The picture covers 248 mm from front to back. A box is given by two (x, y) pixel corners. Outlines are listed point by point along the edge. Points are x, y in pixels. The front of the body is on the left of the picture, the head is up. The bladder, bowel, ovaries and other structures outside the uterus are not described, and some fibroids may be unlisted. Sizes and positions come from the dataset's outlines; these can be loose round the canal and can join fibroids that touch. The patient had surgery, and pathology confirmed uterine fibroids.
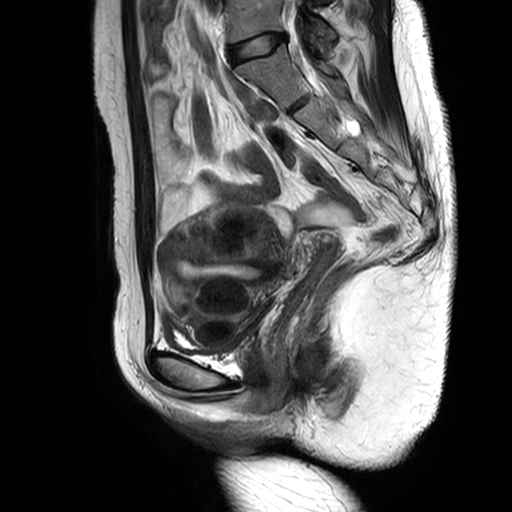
MRI of the female pelvis, sagittal T2-weighted image.
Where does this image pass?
This image runs through the body of the uterus and its endometrium.
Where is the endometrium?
Box (174, 260)-(260, 279).
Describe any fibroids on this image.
At least four fibroids are seen. Fibroid 1 at (230, 228): 27 x 22 mm, low in the posterior body, near the isthmus, T2 hypointense to the myometrium. Fibroid 2 at (219, 296): 26 x 18 mm, in the anterior body, T2 hypointense to the myometrium. Fibroid 3 at (211, 333): 21 x 13 mm, in the anterior body, T2 hypointense to the myometrium. Fibroid 4 at (183, 310): 8 x 6 mm, intramural/subserosal, in the anterior uterine body. This slice cuts fibroid 1 off-center.